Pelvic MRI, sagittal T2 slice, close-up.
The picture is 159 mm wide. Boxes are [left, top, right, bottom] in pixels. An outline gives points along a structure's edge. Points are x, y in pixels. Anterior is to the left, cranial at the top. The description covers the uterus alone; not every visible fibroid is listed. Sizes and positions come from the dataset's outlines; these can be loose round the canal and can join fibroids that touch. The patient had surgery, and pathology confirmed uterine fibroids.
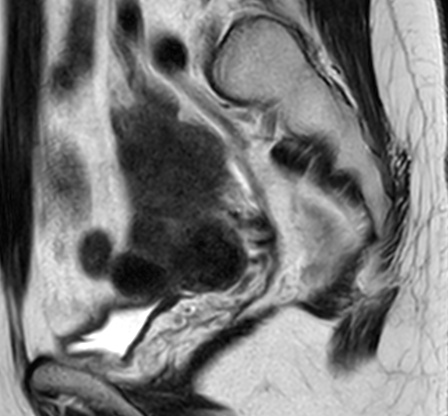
The plane lies through the lateral part of the uterus. At least four fibroids are seen. Fibroid 1: 2.2 x 2.2 cm, intramural/subserosal. Fibroid 2: 1.8 x 1.6 cm, intramural/subserosal. Fibroid 3: 1.1 x 0.9 cm, intramural/subserosal. Fibroid 4: 1.1 x 1.0 cm, intramural. All are hypointense to the myometrium on T2. Fibroid 1 bulges the serosal contour.
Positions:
- Uterus with any fibroids: outline 117,108 149,108 213,131 229,176 223,212 246,257 234,286 209,292 172,286 144,296 114,289 113,268 126,252 135,215 112,124
- Fibroid 1: outline 213,226 237,252 239,272 225,285 200,283 180,266 180,257 190,241 202,229
- Fibroid 2: outline 126,254 154,264 160,272 152,285 133,296 121,294 113,286 114,264
- Fibroid 3: box [118, 141, 143, 170]
- Fibroid 4: box [134, 217, 162, 243]